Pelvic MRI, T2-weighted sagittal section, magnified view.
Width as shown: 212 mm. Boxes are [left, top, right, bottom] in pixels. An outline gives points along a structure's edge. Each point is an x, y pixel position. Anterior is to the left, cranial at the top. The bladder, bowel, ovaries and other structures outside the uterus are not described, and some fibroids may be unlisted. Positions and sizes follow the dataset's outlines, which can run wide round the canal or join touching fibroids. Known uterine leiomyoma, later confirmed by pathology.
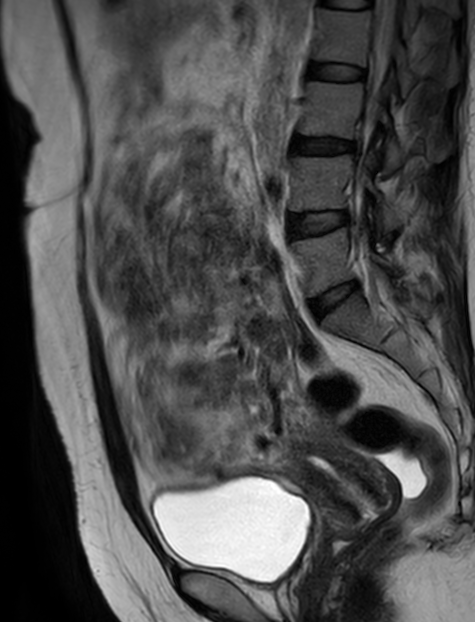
Findings: The slice passes along the endocervical canal and up the endometrial canal. In this plane the uterus measures 20.9 x 10.8 cm, fibroids included. There is a 16.9 x 11.1 cm subserosal fibroid off the fundus. More than half of it projects beyond the myometrium. It is heterogeneous on T2, with areas of lower and higher signal.
Impression: Subserosal uterine fibroid, 16.9 x 11.1 cm in this plane.